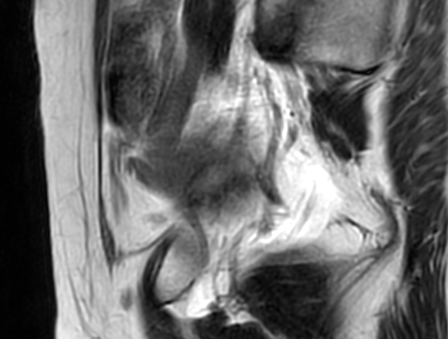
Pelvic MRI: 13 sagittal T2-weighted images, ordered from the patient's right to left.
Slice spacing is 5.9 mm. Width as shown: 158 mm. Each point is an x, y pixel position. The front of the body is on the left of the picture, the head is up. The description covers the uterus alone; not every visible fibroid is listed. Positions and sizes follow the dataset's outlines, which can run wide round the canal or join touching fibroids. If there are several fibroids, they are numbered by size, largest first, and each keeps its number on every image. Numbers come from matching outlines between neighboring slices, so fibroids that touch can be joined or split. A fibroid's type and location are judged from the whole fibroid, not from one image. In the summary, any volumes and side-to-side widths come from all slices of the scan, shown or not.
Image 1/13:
This image runs through the right lateral part of the uterus, away from the endometrium. Points: myometrium (214, 181).
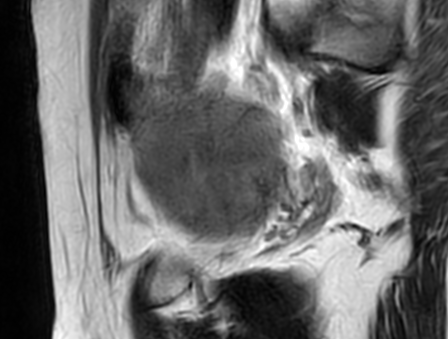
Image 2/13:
The slice passes through the right lateral part of the uterus, away from the endometrium. Points: myometrium (214, 163).
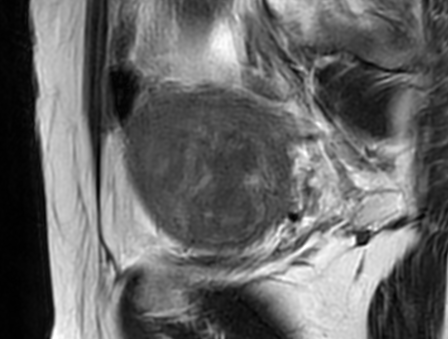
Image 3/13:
Level: through the right lateral part of the uterus. One myoma is recorded on this image. Myoma 1: 47 x 45 mm, in the right lateral body, T2 isointense to the myometrium. Points: myometrium (159, 114), myoma 1 (207, 181).
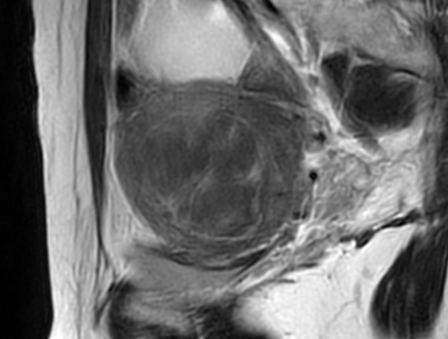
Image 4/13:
Level: through the right lateral part of the uterus, away from the endometrium. At least one myoma is seen. Myoma 1: 51 x 44 mm, in the right lateral body, T2 isointense to the myometrium. Points: cervical stroma (287, 201), myoma 1 (211, 173).
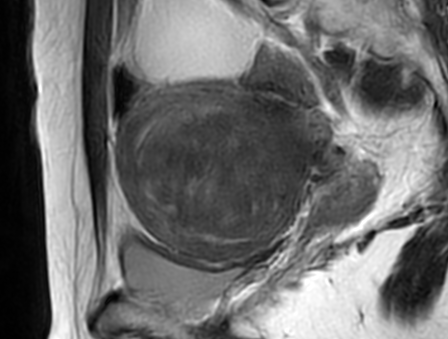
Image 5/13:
The slice passes through the right lateral part of the uterus, away from the endometrium. One myoma is recorded on this image. Myoma 1: 56 x 49 mm, in the right lateral uterine body, T2 isointense to the myometrium. Points: myometrium (305, 135), myoma 1 (220, 173).
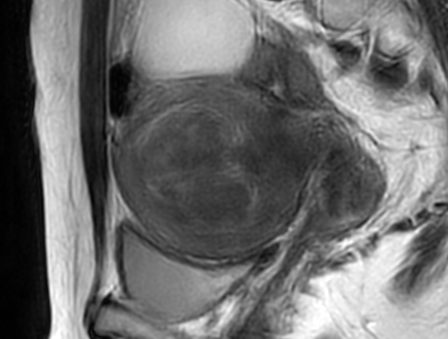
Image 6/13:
The plane lies through the right lateral part of the uterus, away from the endometrium. At least one myoma is seen. Myoma 1: 49 x 40 mm, in the right lateral body, T2 isointense to the myometrium. Points: myometrium (297, 161), myoma 1 (190, 156).
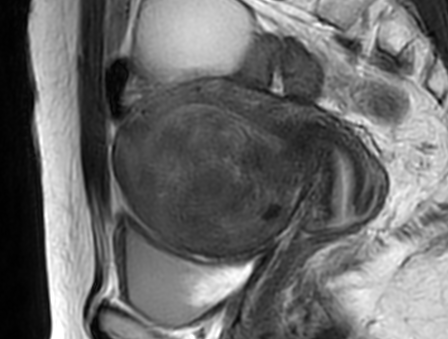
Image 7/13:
The plane lies through the endocervical canal, with the endometrium out of plane. This slice shows at least two myomas. Myoma 1: 54 x 42 mm, in the right lateral body, T2 isointense to the myometrium. Myoma 3: 10 x 6 mm, at the posterior fundus. Points: myometrium (306, 172), endocervical canal (343, 200), myoma 1 (212, 167), myoma 3 (134, 128).
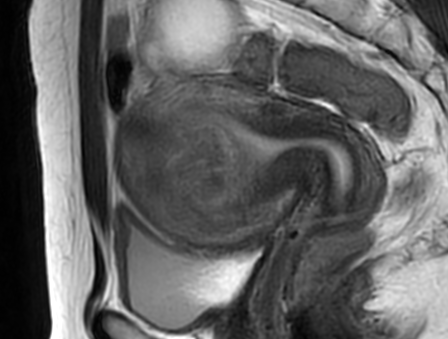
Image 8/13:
Level: along the endocervical canal and up the endometrial canal. This slice shows at least three myomas. Myoma 1: 32 x 29 mm, in the right lateral body, T2 isointense to the myometrium. Myoma 3: 15 x 6 mm, in the posterior fundus, T2 hypointense to the myometrium. Myoma 5: 10 x 5 mm, intramural, in the posterior body just above the isthmus. Points: myometrium (298, 183), endometrium (267, 149), myoma 1 (209, 166), myoma 3 (132, 123), myoma 5 (272, 108).
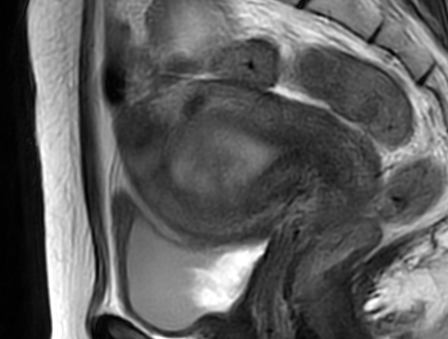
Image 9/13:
The slice passes through the endometrial canal. Two myomas are recorded on this image. Myoma 3: 20 x 17 mm, intramural/subserosal, at the posterior fundus, T2 hypointense to the myometrium. Myoma 4: 9 x 6 mm, intramural, in the posterior uterine body. The endometrium is about 12 mm thick on this image. Points: cervical stroma (331, 173), endometrium (211, 161), myoma 3 (135, 126), myoma 4 (192, 106).
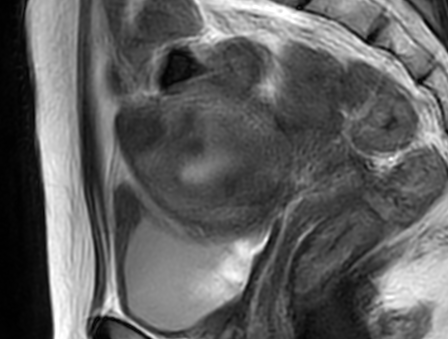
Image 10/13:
The slice passes through the body of the uterus and its endometrium. Three myomas are recorded on this image. Myoma 2: 7 x 6 mm, high in the posterior body, near the fundus. Myoma 3: 20 x 17 mm, intramural/subserosal, at the posterior fundus, T2 hypointense to the myometrium. Myoma 6: 8 x 4 mm, intramural, in the posterior body just below the fundus. Points: myometrium (272, 161), endometrium (206, 168), myoma 2 (195, 145), myoma 3 (139, 126), myoma 6 (187, 116).
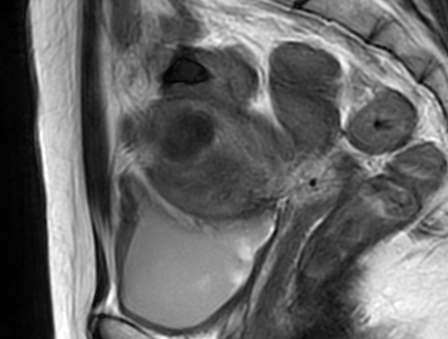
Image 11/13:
The plane lies through the left lateral part of the uterus, away from the endometrium. At least one myoma is seen. Myoma 2: 22 x 17 mm, in the posterior body just below the fundus, T2 hypointense to the myometrium. Points: myometrium (249, 156), myoma 2 (185, 138).
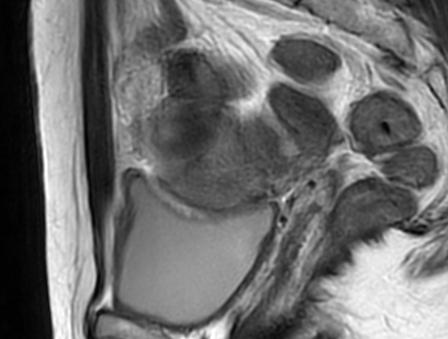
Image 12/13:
This image runs through the left lateral part of the uterus, away from the endometrium. At least one myoma is seen. Myoma 2: 25 x 18 mm, in the posterior body just below the fundus, T2 hypointense to the myometrium. Points: myometrium (247, 159), myoma 2 (186, 132).
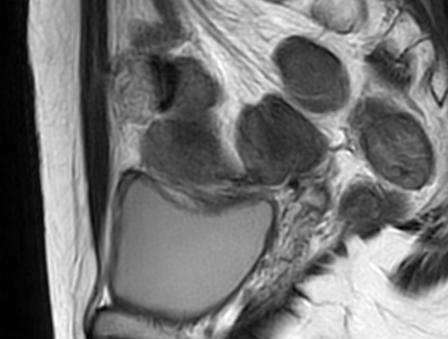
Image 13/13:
Level: through the left lateral part of the uterus. Points: myometrium (176, 149).
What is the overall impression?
The uterus is anteverted. With any fibroids the uterus measures about 94 x 60 x 77 mm (two sagittal diameters x width) and 220 mL. Six myomas are numbered. Myoma 1, the largest (image 5): 56 x 49 x 36 mm, in the right lateral body, T2 isointense to the myometrium. Myoma 2 (image 12): 25 x 18 mm, high in the posterior body, near the fundus, T2 hypointense to the myometrium. Myoma 3 (image 9): 20 x 17 x 24 mm, intramural/subserosal, at the posterior fundus, T2 hypointense to the myometrium. Total myoma volume is about 60 mL. The diagnosis of leiomyoma was confirmed by pathology.